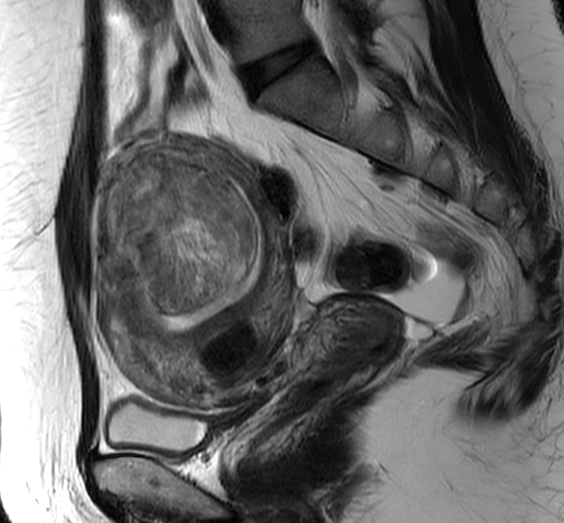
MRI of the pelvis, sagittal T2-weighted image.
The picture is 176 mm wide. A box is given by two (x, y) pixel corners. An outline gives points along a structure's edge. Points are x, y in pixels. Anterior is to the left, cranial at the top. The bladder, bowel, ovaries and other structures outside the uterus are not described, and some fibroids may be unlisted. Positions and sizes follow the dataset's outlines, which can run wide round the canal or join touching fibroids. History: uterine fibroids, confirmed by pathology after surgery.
The plane lies through the endometrial canal. Two myomas are recorded on this image. Myoma 1 at (187, 230): 5.2 x 4.7 cm, transmural (submucosal/subserosal). Myoma 2 at (229, 350): 2.1 x 1.4 cm, T2 hypointense to the myometrium.